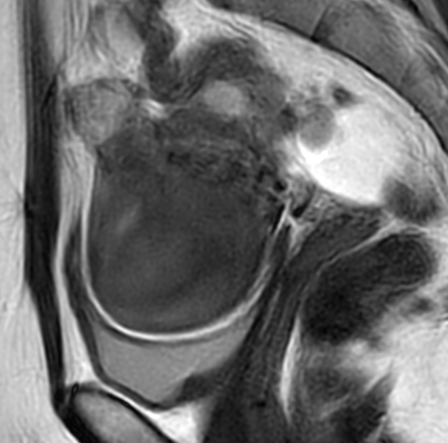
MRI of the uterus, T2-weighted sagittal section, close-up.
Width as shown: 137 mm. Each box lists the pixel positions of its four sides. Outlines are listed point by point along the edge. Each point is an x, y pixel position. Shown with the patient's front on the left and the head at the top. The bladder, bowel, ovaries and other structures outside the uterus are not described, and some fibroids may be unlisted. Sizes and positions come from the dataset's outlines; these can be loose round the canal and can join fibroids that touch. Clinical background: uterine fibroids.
The slice passes through the lateral part of the uterus, away from the endometrium. A 56 x 54 mm subserosal leiomyoma is seen. It is T2 isointense to the myometrium.
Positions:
- Uterus: box left=89, top=115, right=287, bottom=331
- Leiomyoma: box left=89, top=168, right=259, bottom=331